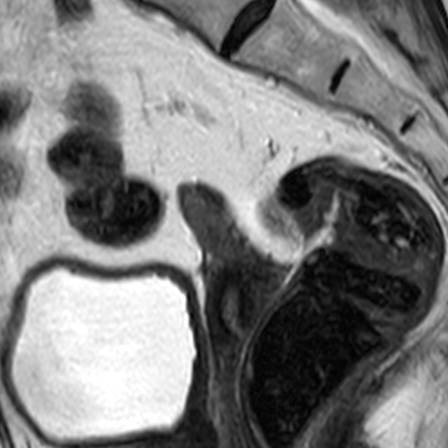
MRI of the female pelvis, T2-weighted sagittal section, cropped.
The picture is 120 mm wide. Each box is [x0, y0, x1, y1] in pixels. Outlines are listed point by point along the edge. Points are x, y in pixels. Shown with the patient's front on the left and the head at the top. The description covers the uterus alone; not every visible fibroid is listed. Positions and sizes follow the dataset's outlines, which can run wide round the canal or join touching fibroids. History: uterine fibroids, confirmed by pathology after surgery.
Level: through the endocervical canal, with the endometrium out of plane.
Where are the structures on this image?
Uterus: outline 186,185 203,185 223,199 239,235 266,261 270,275 264,304 242,342 226,351 212,344 206,255 179,205 179,190.
Endocervical canal: box [222, 287, 247, 339].